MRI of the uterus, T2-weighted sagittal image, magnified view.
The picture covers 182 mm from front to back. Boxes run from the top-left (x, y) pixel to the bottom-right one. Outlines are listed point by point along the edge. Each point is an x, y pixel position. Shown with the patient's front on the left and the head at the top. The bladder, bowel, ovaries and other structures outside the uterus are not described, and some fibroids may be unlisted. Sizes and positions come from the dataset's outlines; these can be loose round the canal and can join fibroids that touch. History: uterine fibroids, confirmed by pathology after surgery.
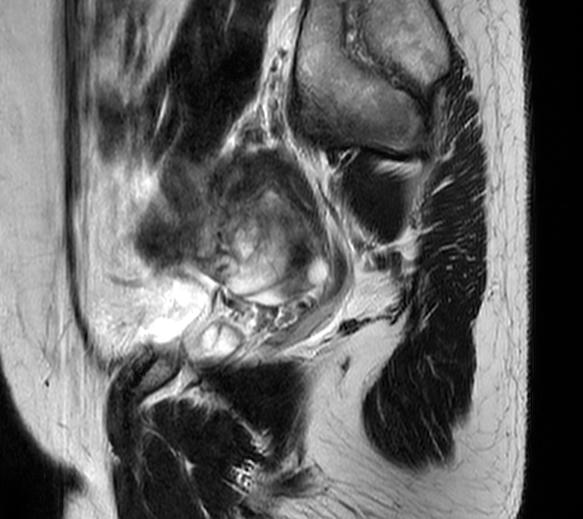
This image runs through the lateral part of the uterus. At least two fibroids are seen. Fibroid 1: 18 x 15 mm, T2 hypointense to the myometrium. Fibroid 2: 8 x 8 mm.
The uterus lies at box (135, 145) to (335, 319).
Fibroid 1: box (135, 222) to (190, 266).
Fibroid 2 occupies box (289, 244) to (312, 265).